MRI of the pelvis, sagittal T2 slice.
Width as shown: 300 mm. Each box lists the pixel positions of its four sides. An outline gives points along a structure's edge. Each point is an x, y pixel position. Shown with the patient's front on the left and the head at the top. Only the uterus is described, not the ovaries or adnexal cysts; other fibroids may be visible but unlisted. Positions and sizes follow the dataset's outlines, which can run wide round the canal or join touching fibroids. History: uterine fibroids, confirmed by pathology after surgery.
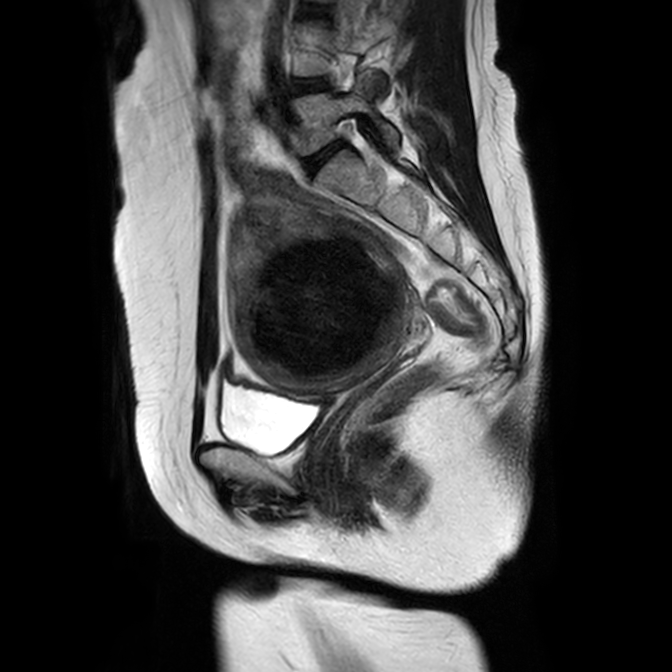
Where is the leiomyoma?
Box left=251, top=236, right=401, bottom=376.
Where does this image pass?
Level: through the lateral part of the uterus, away from the endometrium.
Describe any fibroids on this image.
A 70 x 62 mm leiomyoma is seen. It is hypointense to the myometrium on T2.